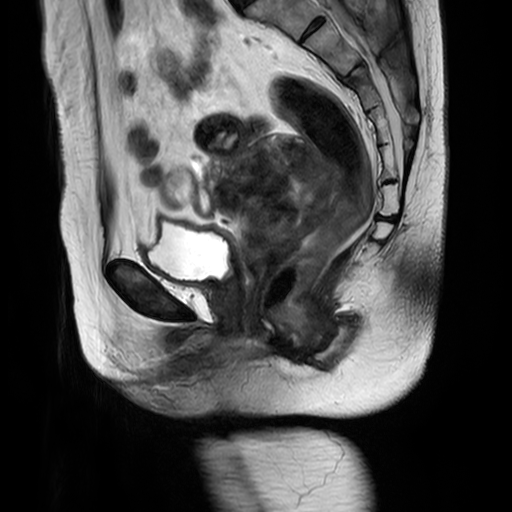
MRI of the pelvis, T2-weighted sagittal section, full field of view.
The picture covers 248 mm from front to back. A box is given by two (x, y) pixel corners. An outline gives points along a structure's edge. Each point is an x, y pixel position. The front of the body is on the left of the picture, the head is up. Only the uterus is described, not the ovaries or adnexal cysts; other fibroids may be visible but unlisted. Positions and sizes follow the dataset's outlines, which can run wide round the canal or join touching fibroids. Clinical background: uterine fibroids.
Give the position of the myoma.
Box (214, 134)-(341, 239).
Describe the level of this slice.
The slice passes through the lateral part of the uterus, away from the endometrium.
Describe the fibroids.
A myoma measures 63 x 52 mm. It has heterogeneous T2 signal.